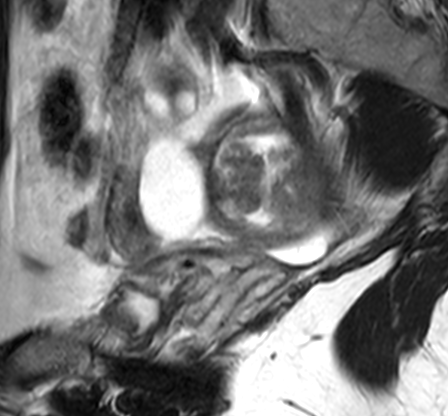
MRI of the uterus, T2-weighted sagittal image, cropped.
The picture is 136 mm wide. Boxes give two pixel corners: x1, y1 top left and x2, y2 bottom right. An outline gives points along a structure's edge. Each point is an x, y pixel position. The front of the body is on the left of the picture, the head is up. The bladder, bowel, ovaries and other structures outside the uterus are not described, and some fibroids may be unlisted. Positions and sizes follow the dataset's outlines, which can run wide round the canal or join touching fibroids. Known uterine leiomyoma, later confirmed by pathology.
This image runs through the lateral part of the uterus. A leiomyoma measures 3.8 x 3.1 cm. This slice cuts it off-center. It has heterogeneous T2 signal.
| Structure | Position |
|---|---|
| uterus | outline 240,107 276,110 305,127 323,149 337,203 307,238 267,247 209,225 194,148 210,122 |
| leiomyoma | outline 267,116 285,125 304,157 313,213 299,229 255,228 226,216 216,201 213,165 222,139 238,124 |